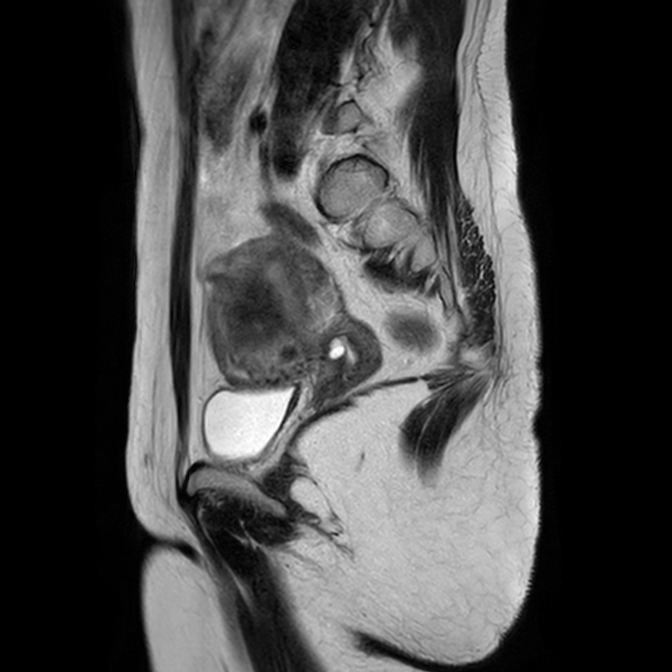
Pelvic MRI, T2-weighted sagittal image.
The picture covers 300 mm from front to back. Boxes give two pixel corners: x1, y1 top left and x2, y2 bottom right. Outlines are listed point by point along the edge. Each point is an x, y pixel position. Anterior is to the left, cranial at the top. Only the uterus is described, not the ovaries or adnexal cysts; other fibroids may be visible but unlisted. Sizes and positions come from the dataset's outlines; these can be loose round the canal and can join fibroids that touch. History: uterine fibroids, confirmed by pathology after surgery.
Level: through the body of the uterus and its endometrium. At least two leiomyomas are seen. Leiomyoma 1 at (255, 312): 3.1 x 2.8 cm, in the anterior body. Leiomyoma 2 at (288, 353): 1.1 x 0.8 cm, intramural, at the anterior isthmus. Both are T2 hypointense to the myometrium. Leiomyoma 1 is larger on neighboring slices. An 8 mm nabothian cyst is seen.